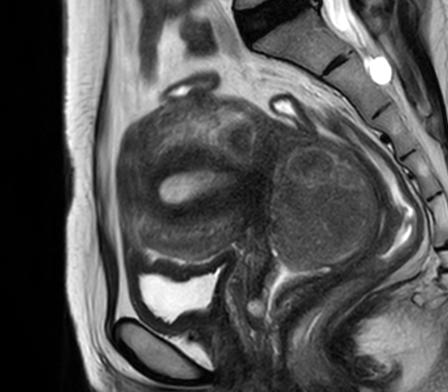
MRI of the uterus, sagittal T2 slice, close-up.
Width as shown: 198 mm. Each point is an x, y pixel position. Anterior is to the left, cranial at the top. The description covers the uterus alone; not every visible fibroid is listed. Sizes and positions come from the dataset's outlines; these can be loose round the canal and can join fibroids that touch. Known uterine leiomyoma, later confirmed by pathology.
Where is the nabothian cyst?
(256, 307).
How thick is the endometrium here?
The endometrium is about 12 mm thick on this image.
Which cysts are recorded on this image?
An 8 mm nabothian cyst is seen.
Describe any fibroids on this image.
Two fibroids are recorded on this image. Fibroid 1 at (321, 209): 5.6 x 4.9 cm, transmural (submucosal/subserosal), in the posterior uterine body. Fibroid 2 at (240, 140): 1.2 x 1.2 cm, in the posterior uterine body. Fibroid 1 takes up nearly the full thickness of the myometrium, from endometrium to serosa.